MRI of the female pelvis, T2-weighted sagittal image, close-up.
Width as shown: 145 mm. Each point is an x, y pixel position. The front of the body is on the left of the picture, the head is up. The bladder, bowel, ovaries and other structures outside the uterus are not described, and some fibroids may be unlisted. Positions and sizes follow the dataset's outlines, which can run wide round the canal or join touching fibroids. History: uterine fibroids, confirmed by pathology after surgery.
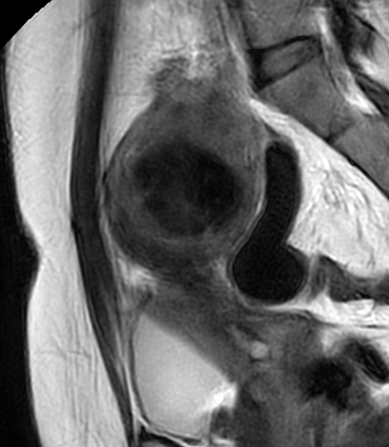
The plane lies through the cervix and its canal but beside the endometrium. An intramural fibroid measures 44 x 34 mm. It is T2 hypointense to the myometrium. An 8 mm nabothian cyst is seen.